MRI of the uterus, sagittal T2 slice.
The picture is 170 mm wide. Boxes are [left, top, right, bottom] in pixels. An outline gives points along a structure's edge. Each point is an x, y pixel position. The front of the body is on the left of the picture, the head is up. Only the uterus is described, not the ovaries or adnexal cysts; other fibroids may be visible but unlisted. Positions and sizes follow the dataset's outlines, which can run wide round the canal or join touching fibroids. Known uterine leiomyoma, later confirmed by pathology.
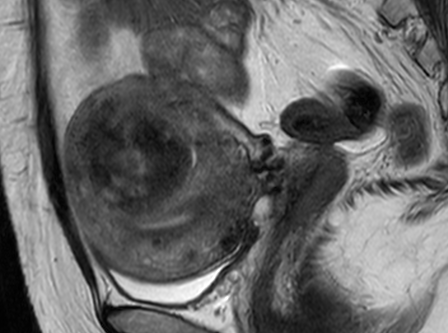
Level: through the myometrium, at the margin of the endometrial canal. This slice shows at least two myomas. Myoma 1: 44 x 40 mm, intramural, in the posterior fundus, T2 hypointense to the myometrium. Myoma 2: 10 x 6 mm, intramural/subserosal, low in the anterior body, near the isthmus.
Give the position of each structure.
The uterus with any fibroids lies at box [66, 75, 348, 278].
The endometrium occupies outline 182,214 185,216 185,219 180,223 176,223 174,224 164,224 163,225 141,225 144,224 153,224 154,223 166,222 172,218 174,218.
Myoma 1 occupies box [80, 101, 191, 208].
Myoma 2 lies at box [221, 229, 241, 251].